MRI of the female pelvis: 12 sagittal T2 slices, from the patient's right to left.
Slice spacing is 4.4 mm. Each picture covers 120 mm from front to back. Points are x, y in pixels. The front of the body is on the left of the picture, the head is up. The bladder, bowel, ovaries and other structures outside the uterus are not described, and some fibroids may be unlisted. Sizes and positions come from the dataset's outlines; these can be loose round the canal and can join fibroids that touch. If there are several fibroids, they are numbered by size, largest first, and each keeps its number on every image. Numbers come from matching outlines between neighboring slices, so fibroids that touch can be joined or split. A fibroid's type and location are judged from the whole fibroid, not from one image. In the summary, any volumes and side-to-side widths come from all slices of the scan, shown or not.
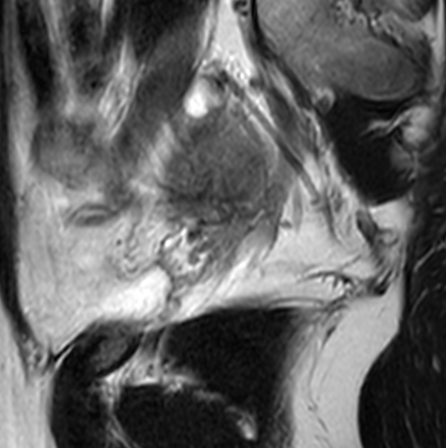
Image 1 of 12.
The slice passes through the right lateral part of the uterus, away from the endometrium.
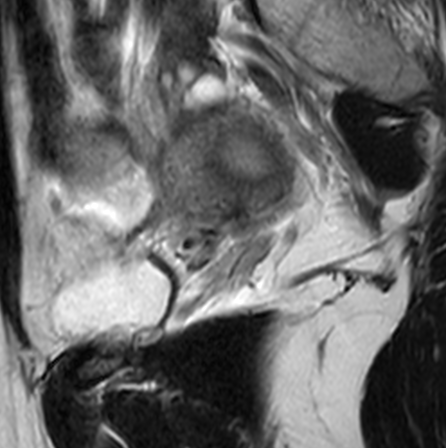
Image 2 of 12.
The slice passes through the endometrial canal.
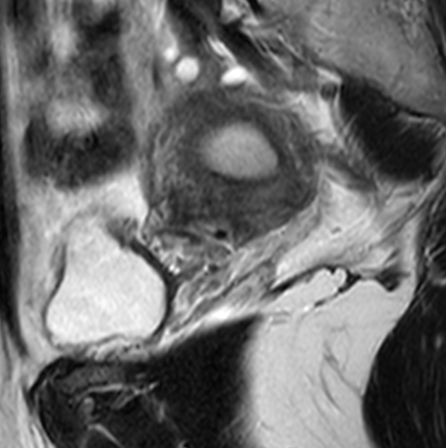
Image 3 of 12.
The plane lies through the endometrial canal.
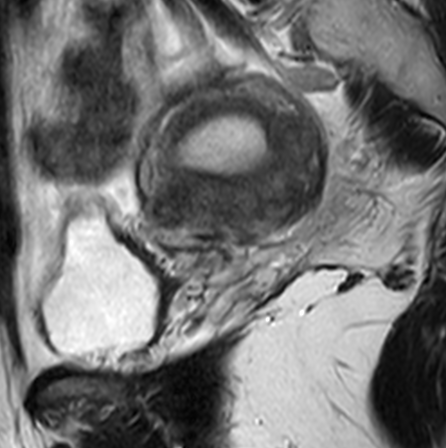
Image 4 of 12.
This image runs through the body of the uterus and its endometrium. The endometrium is about 14 mm thick on this image.
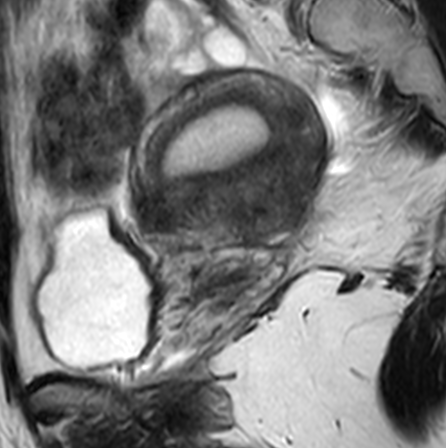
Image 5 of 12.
This image runs through the body of the uterus and its endometrium. This slice shows at least two leiomyomas. Leiomyoma 2 at (267, 207): 14 x 13 mm, intramural, in the posterior uterine body, T2 isointense to the myometrium. Leiomyoma 4 at (290, 116): 8 x 6 mm, at the fundus. Leiomyoma 2 lies 8 mm from the endometrium.
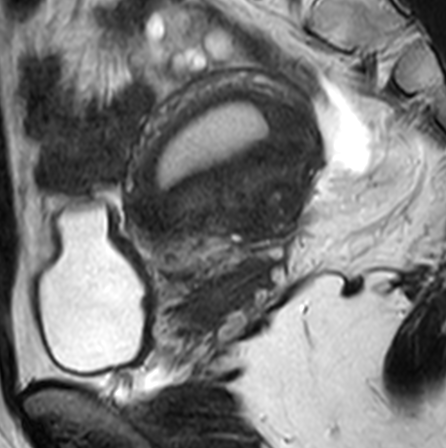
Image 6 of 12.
Level: through the body of the uterus and its endometrium. At least two leiomyomas are seen. Leiomyoma 2 at (274, 202): 15 x 13 mm, intramural, in the posterior body, T2 isointense to the myometrium. Leiomyoma 4 at (281, 117): 7 x 6 mm, in the fundus.
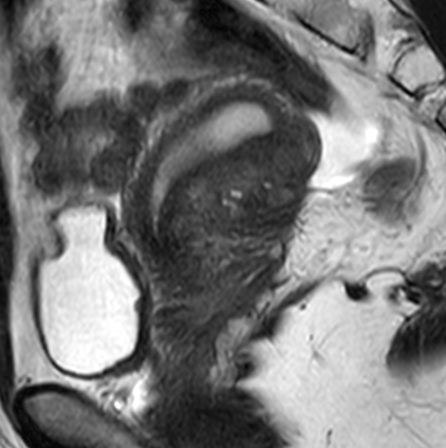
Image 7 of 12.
The slice passes through the endometrial canal.
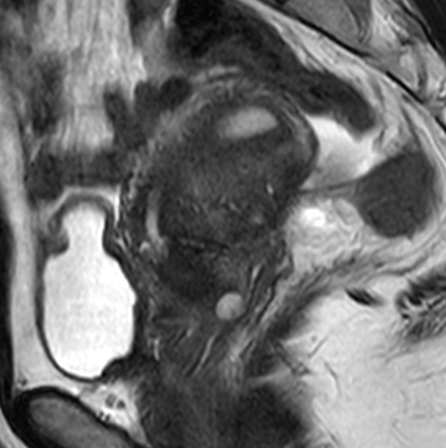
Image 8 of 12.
The slice passes through the endometrial canal. At least two leiomyomas are seen. Leiomyoma 3 at (254, 205): 12 x 8 mm, intramural, in the posterior body, T2 isointense to the myometrium. Leiomyoma 5 at (294, 164): 7 x 5 mm, intramural, in the posterior fundus. An 8 mm nabothian cyst is seen.
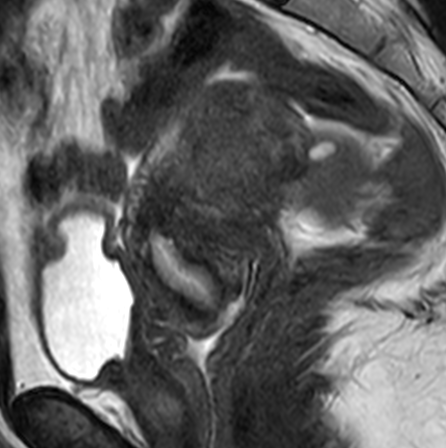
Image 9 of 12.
This image runs through the cervix and its canal but beside the endometrium. At least one leiomyoma is seen. Leiomyoma 1 at (225, 157): 20 x 16 mm, intramural, T2 isointense to the myometrium.
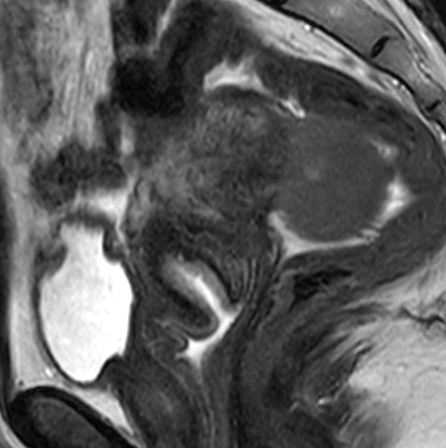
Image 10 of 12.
This image runs through the endocervical canal, with the endometrium out of plane.
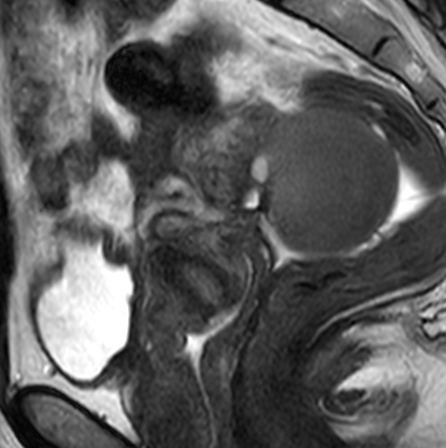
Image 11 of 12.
This image runs through the endocervical canal, with the endometrium out of plane.
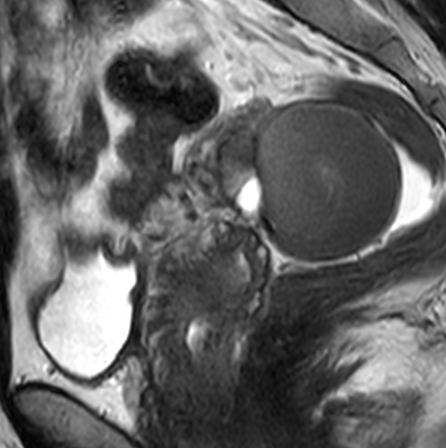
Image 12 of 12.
The plane lies through the cervix.
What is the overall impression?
- Retroverted uterus.
- There are at least five leiomyomas.
- Leiomyoma 1, the largest (image 9): 20 x 16 mm, intramural, T2 isointense to the myometrium.
- Leiomyoma 2 (image 6): 15 x 13 mm, intramural, in the posterior uterine body, T2 isointense to the myometrium.
- Leiomyoma 3 (image 8): 12 x 8 mm, intramural, in the posterior uterine body, T2 isointense to the myometrium.
- One nabothian cyst of 8 mm.
- The diagnosis of leiomyoma was confirmed by pathology.